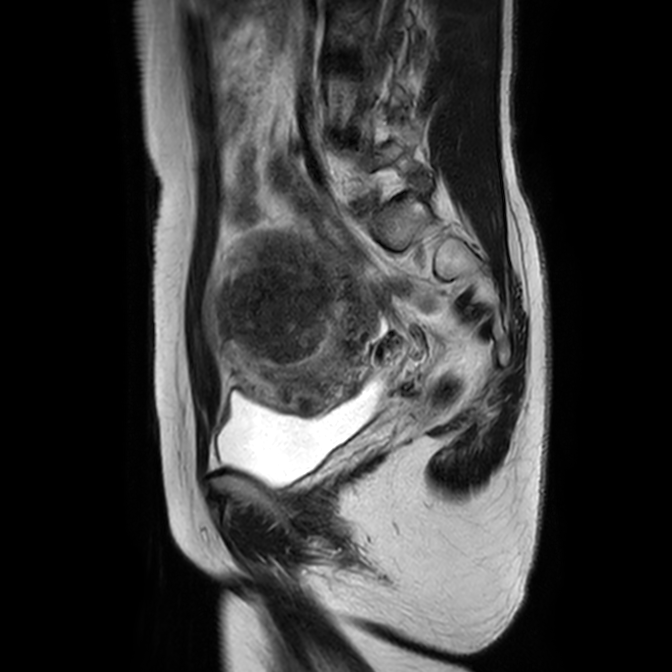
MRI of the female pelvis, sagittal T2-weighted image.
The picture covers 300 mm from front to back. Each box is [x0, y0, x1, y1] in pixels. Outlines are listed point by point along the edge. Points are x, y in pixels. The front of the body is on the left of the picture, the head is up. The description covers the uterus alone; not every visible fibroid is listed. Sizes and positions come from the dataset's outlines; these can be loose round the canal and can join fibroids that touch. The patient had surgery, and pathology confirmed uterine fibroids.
Findings: Level: through the lateral part of the uterus. A 53 x 46 mm leiomyoma is seen. It is T2 hypointense to the myometrium.
Structures:
- Whole uterus: outline 259,229 291,229 323,239 357,267 375,296 376,332 368,362 374,368 342,399 316,412 284,414 247,400 232,387 214,347 211,271 216,253 237,236
- Leiomyoma: outline 262,260 293,264 321,283 333,300 327,338 304,358 261,362 242,353 226,334 221,319 223,284 244,265
Impression: Uterine leiomyoma, 53 x 46 mm in this plane.